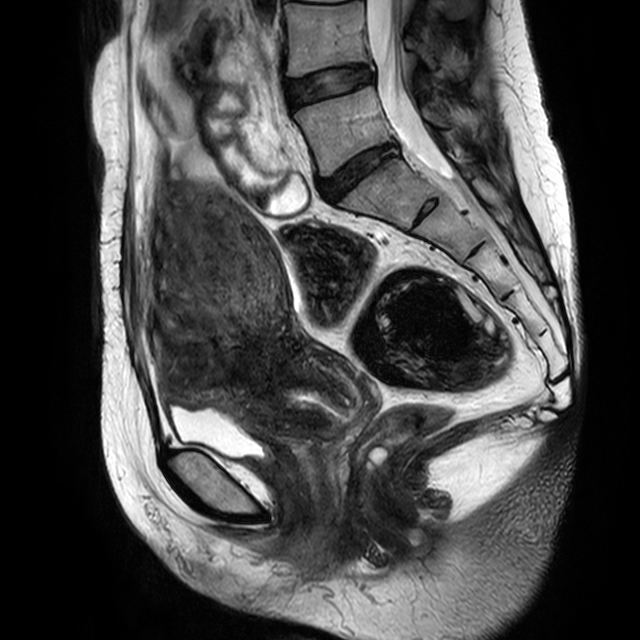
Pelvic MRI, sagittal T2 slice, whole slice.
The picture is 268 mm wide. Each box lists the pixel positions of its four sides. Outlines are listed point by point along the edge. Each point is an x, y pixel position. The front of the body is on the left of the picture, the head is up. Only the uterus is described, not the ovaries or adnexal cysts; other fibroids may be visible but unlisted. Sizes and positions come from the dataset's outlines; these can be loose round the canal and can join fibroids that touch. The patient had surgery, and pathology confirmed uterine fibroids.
Level: through the cervix and its canal but beside the endometrium. There is a 3.8 x 3.7 cm fibroid. It is T2 isointense to the myometrium.
Positions:
- Uterus with any fibroids: box left=146, top=178, right=359, bottom=438
- Endocervical canal: box left=283, top=390, right=347, bottom=422
- Fibroid: box left=155, top=308, right=239, bottom=390